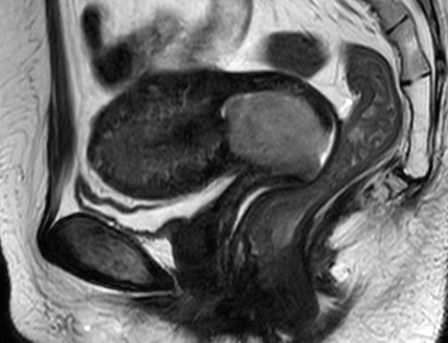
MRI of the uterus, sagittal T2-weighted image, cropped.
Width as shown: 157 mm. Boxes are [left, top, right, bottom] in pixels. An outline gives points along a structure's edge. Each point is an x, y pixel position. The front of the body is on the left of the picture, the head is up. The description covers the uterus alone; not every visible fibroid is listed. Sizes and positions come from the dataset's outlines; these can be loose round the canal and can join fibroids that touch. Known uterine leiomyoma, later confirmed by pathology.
The plane lies through the uterine canal. There is a 4.0 x 3.1 cm fibroid. It is of intermediate signal on T2.
[{"name": "whole uterus", "at": "box [89, 68, 331, 198]"}, {"name": "uterine canal", "at": "outline 246,94 251,94 251,96 242,98 234,98 229,101 223,111 223,114 226,116 222,115 222,108 224,103 230,97 233,96 245,96"}, {"name": "fibroid", "at": "box [224, 91, 328, 179]"}]